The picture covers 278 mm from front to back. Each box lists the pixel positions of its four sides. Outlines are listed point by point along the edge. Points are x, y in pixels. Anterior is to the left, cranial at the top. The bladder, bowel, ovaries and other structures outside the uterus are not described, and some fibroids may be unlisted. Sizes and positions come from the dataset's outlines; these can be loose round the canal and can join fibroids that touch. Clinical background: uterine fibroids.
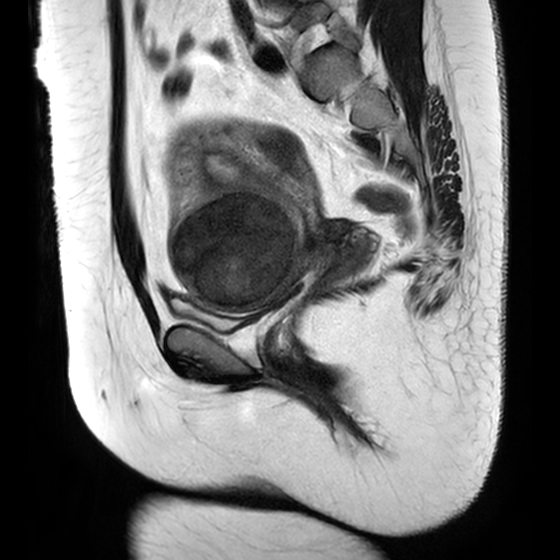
MRI of the female pelvis, sagittal T2-weighted image, full field of view.
The plane lies through the endometrial canal. At least two fibroids are seen. Fibroid 1 at (233, 250): 63 x 55 mm, transmural (submucosal/subserosal), in the anterior body. Fibroid 2 at (280, 146): 22 x 20 mm, in the posterior body. Both are hypointense to the myometrium on T2. Fibroid 1 takes up nearly the full thickness of the myometrium, from endometrium to serosa.